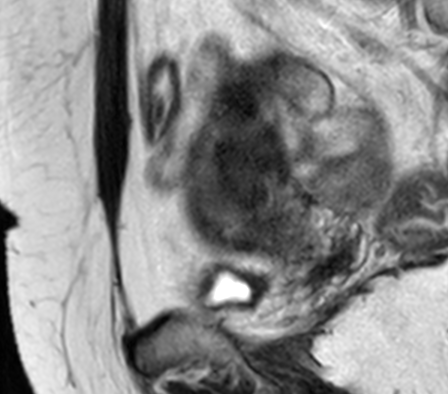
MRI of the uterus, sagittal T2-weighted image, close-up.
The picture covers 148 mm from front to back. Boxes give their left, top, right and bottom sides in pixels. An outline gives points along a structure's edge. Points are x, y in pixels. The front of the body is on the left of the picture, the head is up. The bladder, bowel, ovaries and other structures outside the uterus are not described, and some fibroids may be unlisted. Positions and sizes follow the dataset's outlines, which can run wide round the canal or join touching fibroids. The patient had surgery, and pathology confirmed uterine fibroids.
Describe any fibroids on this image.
A 16 x 13 mm fibroid is seen at (240, 104). This slice cuts it off-center. It is T2 hypointense to the myometrium.
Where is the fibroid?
Box left=211, top=85, right=257, bottom=120.
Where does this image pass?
This image runs through the lateral part of the uterus.